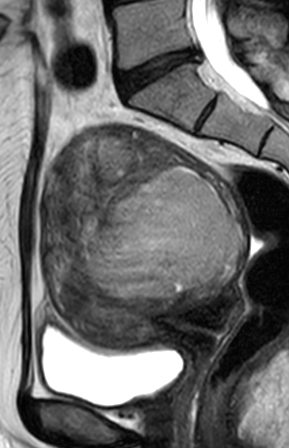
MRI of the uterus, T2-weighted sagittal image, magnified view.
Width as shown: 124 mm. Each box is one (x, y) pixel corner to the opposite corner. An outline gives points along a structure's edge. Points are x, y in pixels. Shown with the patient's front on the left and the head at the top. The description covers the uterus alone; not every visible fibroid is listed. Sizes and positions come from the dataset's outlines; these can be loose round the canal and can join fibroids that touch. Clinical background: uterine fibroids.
Level: through the endocervical canal, with the endometrium out of plane. There is an 8.8 x 6.8 cm fibroid. It is of intermediate signal on T2.
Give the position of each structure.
The whole uterus lies at outline 110,122 172,139 219,174 246,211 249,246 236,282 240,296 199,366 174,344 101,347 77,334 52,307 40,257 47,176 54,157 78,129.
The endocervical canal is seen at outline 159,315 180,315 186,318 188,324 204,330 205,332 219,332 220,336 212,338 197,333 187,333 185,330 180,329 174,330 168,325 159,323 157,320.
The fibroid lies at outline 92,135 130,138 144,158 115,189 107,219 121,198 171,164 192,167 228,204 237,257 219,290 193,300 148,301 116,299 91,288 79,253 83,208 72,168 78,145.